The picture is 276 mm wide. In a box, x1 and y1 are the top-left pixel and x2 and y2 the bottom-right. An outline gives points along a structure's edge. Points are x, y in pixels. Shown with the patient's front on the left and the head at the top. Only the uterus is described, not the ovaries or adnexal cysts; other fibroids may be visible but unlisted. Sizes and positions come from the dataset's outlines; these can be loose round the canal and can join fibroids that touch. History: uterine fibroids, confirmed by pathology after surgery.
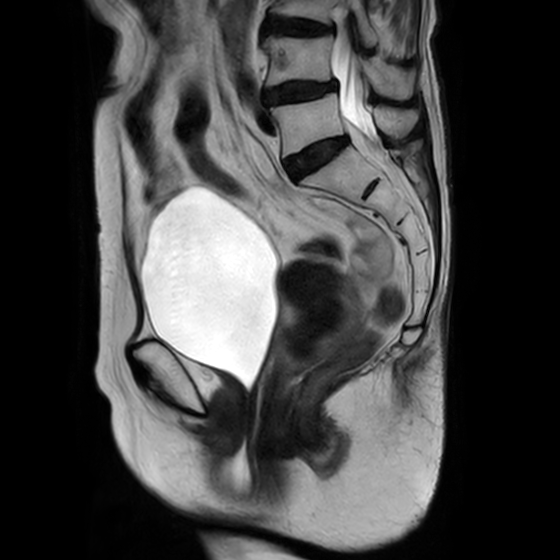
MRI of the female pelvis, sagittal T2 slice, full field of view.
The slice passes through the edge of the endometrial canal. A myoma measures 5.0 x 3.8 cm. It is T2 hypointense to the myometrium.
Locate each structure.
The uterus with any fibroids is seen at box x1=265 y1=255 x2=364 y2=381.
The endometrium lies at box x1=287 y1=307 x2=292 y2=322.
Myoma: box x1=278 y1=259 x2=343 y2=358.